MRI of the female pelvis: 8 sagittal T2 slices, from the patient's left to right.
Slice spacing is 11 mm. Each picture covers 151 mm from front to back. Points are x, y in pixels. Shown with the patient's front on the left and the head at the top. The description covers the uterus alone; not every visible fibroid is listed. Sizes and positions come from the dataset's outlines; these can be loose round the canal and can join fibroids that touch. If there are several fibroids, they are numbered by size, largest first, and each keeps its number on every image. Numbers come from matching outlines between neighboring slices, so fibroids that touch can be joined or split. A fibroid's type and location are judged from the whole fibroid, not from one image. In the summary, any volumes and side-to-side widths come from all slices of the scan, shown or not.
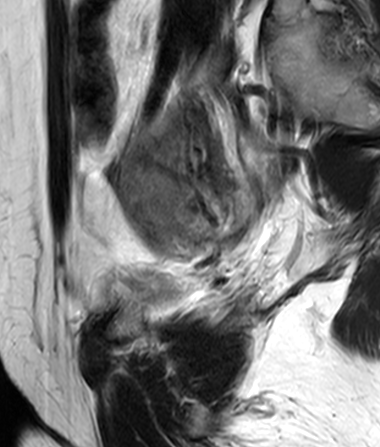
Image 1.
The slice passes through the left lateral part of the uterus, away from the endometrium.
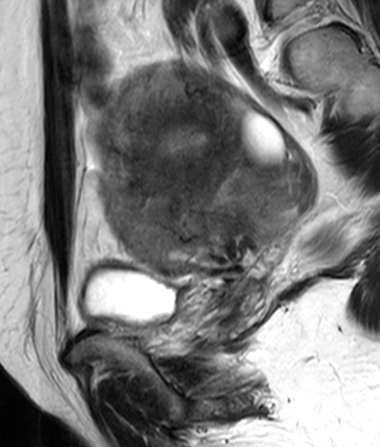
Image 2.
This image runs through the endometrial canal.
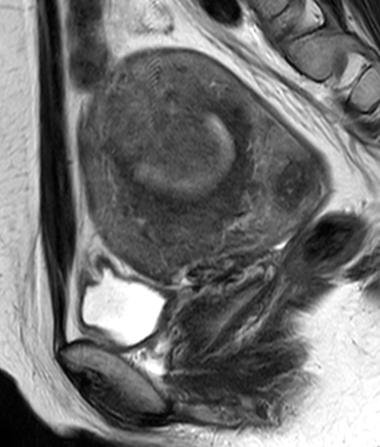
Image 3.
The slice passes through the body of the uterus and its endometrium. Three leiomyomas are recorded on this image. Leiomyoma 1 at (176, 141): 37 x 26 mm. Leiomyoma 2 at (297, 178): 23 x 15 mm, T2 hypointense to the myometrium. Leiomyoma 3 at (181, 236): 32 x 26 mm, intramural, T2 isointense to the myometrium.
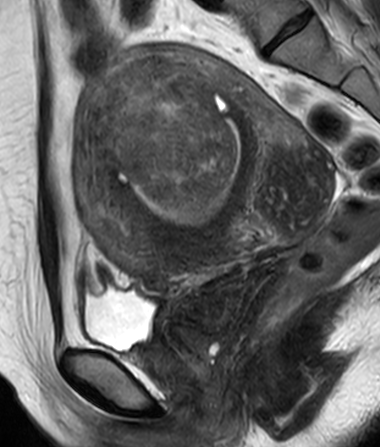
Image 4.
The slice passes through the body of the uterus and its endometrium. This slice shows at least two leiomyomas. Leiomyoma 1 at (160, 123): 65 x 46 mm, submucosal. Leiomyoma 2 at (294, 186): 40 x 31 mm, intramural/subserosal, T2 hypointense to the myometrium.
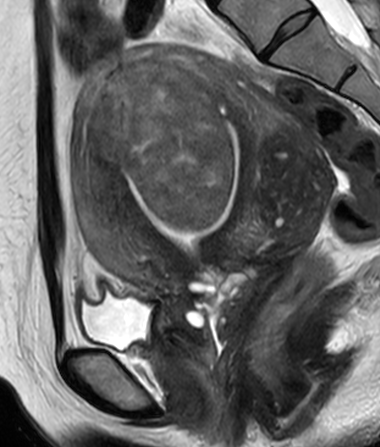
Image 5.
The plane lies along the endocervical canal and up the endometrial canal. Two leiomyomas are recorded on this image. Leiomyoma 1 at (159, 119): 74 x 53 mm, submucosal. Leiomyoma 2 at (291, 191): 44 x 30 mm, intramural/subserosal, T2 hypointense to the myometrium. There are nabothian cysts, up to 9 mm.
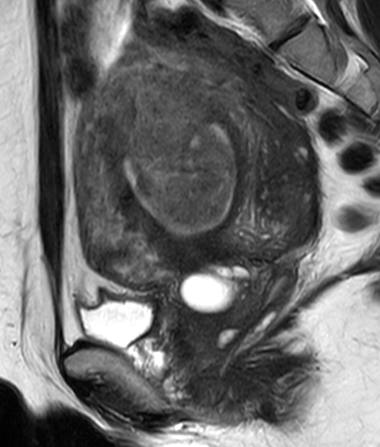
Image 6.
Level: through the endometrial canal. At least three leiomyomas are seen. Leiomyoma 1 at (183, 167): 60 x 40 mm, submucosal. Leiomyoma 2 at (283, 187): 39 x 26 mm, intramural/subserosal, T2 hypointense to the myometrium. Leiomyoma 4 at (114, 259): 19 x 11 mm, intramural. At least four nabothian cysts are seen, the largest 24 mm.
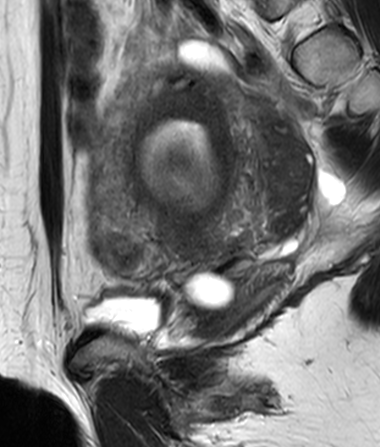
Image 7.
The plane lies through the endometrial canal. At least four leiomyomas are seen. Leiomyoma 1 at (171, 158): 20 x 15 mm. Leiomyoma 2 at (287, 164): 37 x 20 mm, intramural/subserosal, T2 hypointense to the myometrium. Leiomyoma 4 at (120, 253): 22 x 14 mm, intramural. Leiomyoma 5 at (286, 224): 15 x 9 mm, intramural/subserosal, T2 hypointense to the myometrium. A 21 mm nabothian cyst is seen.
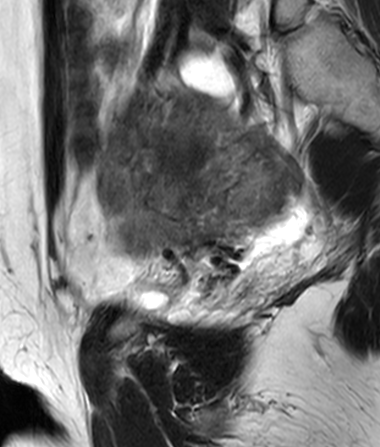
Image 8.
Level: through the right lateral part of the uterus, away from the endometrium.
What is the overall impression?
Uterine size with any fibroids: about 136 x 102 x 94 mm, 590 mL. At least five leiomyomas are recorded. Leiomyoma 1, the largest (image 5): 74 x 53 x 50 mm, submucosal. Leiomyoma 2 (image 5): 44 x 30 mm, intramural/subserosal, T2 hypointense to the myometrium. Leiomyoma 3 (image 3): 32 x 26 mm, intramural, T2 isointense to the myometrium. The leiomyomas together take up about 132 mL. Nabothian cysts are present, up to 24 mm. The diagnosis of leiomyoma was confirmed by pathology.